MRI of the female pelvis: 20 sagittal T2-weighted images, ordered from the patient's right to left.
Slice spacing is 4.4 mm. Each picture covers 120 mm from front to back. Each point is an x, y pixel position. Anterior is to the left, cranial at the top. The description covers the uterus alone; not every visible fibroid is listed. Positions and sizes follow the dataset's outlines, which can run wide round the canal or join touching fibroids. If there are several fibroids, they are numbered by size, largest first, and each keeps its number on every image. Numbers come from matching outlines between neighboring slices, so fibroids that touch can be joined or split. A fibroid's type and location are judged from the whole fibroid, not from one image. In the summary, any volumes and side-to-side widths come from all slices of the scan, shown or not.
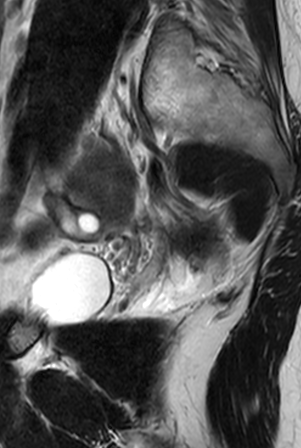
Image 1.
The plane lies through a fibroid, away from the endometrium. At least one fibroid is seen. Fibroid 1: 18 x 16 mm, in the right lateral body, T2 hypointense to the myometrium. Points: fibroid 1 (197, 242).
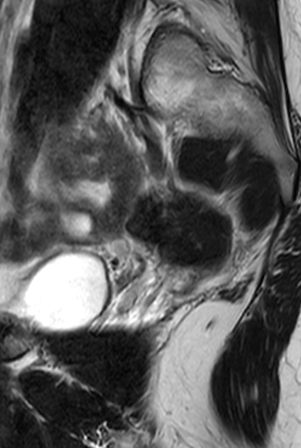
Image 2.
This image runs through a fibroid, away from the endometrium. At least one fibroid is seen. Fibroid 1: 43 x 30 mm, in the right lateral uterine body, T2 hypointense to the myometrium. Points: fibroid 1 (187, 230).
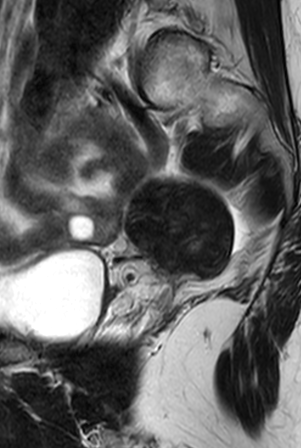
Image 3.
This image runs through a fibroid, away from the endometrium. At least one fibroid is seen. Fibroid 1: 45 x 41 mm, in the right lateral uterine body, T2 hypointense to the myometrium. Points: fibroid 1 (184, 228).
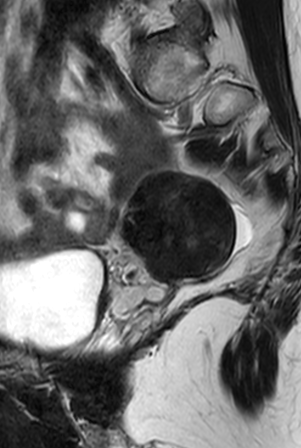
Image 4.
The plane lies through a fibroid, away from the endometrium. At least one fibroid is seen. Fibroid 1: 46 x 44 mm, in the right lateral uterine body, T2 hypointense to the myometrium. Points: fibroid 1 (180, 224).
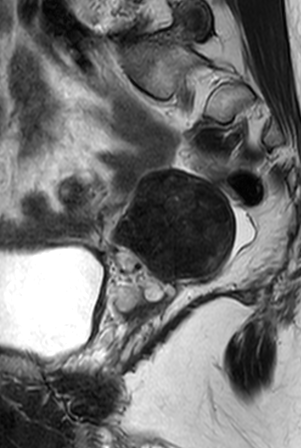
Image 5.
The slice passes through fibroid tissue at the edge of the uterus. One fibroid is recorded on this image. Fibroid 1: 48 x 44 mm, in the right lateral body, T2 hypointense to the myometrium. Points: fibroid 1 (178, 226).
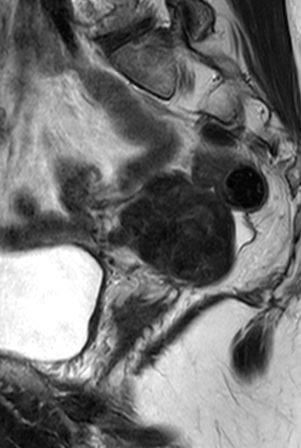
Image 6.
Level: through fibroid tissue at the edge of the uterus. One fibroid is recorded on this image. Fibroid 1: 52 x 40 mm, in the right lateral uterine body, T2 hypointense to the myometrium. Points: fibroid 1 (187, 234).
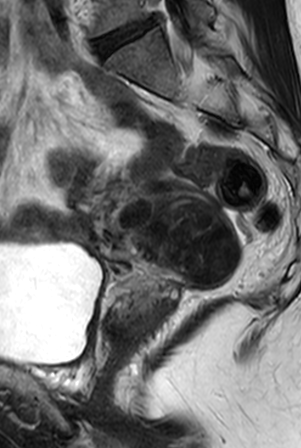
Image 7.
Level: through the right lateral part of the uterus, away from the endometrium. This slice shows at least two fibroids. Fibroid 1: 43 x 33 mm, in the right lateral body. Fibroid 7: 15 x 10 mm, intramural, in the right lateral body. Both are hypointense to the myometrium on T2. Points: myometrium (158, 191), fibroid 1 (189, 239), fibroid 7 (130, 215).
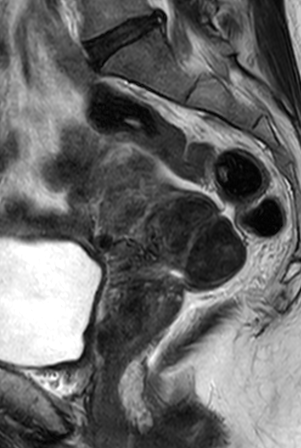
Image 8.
This image runs through the right lateral part of the uterus. Four fibroids are recorded on this image. Fibroid 1: 26 x 22 mm, in the right lateral body, T2 hypointense to the myometrium. Fibroid 2: 14 x 11 mm, in the anterior fundus, T2 hypointense to the myometrium. Fibroid 4: 24 x 17 mm, intramural, in the posterior body, reaching the serosa, T2 hypointense to the myometrium. Fibroid 5: 7 x 6 mm, low in the anterior body, near the isthmus. Points: myometrium (124, 195), fibroid 1 (217, 252), fibroid 2 (71, 172), fibroid 4 (178, 220), fibroid 5 (104, 241).
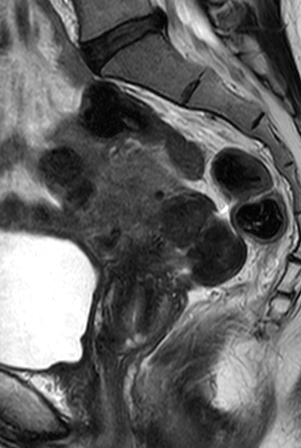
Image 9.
This image runs through the cervix and its canal but beside the endometrium. Four fibroids are recorded on this image. Fibroid 1: 26 x 21 mm, in the right lateral uterine body, T2 hypointense to the myometrium. Fibroid 2: 28 x 19 mm, intramural/subserosal, in the anterior fundus, T2 hypointense to the myometrium. Fibroid 4: 20 x 16 mm, intramural, in the posterior uterine body, T2 hypointense to the myometrium. Fibroid 5: 12 x 8 mm, intramural, low in the anterior body, near the isthmus. At least two nabothian cysts are seen, the largest 5 mm. Points: myometrium (134, 190), endocervical canal (134, 314), fibroid 1 (219, 253), fibroid 2 (65, 170), fibroid 4 (183, 223), fibroid 5 (108, 242), nabothian cyst (138, 337), nabothian cyst (129, 342).
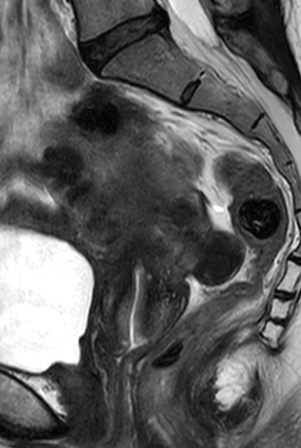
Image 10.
Level: through the endocervical canal, with the endometrium out of plane. This slice shows at least five fibroids. Fibroid 1: 23 x 20 mm, in the right lateral uterine body, T2 hypointense to the myometrium. Fibroid 2: 18 x 16 mm, in the anterior fundus, T2 hypointense to the myometrium. Fibroid 4: 12 x 11 mm, intramural, in the posterior uterine body, T2 hypointense to the myometrium. Fibroid 5: 16 x 12 mm, intramural, in the anterior body just above the isthmus, T2 isointense to the myometrium. Fibroid 10: 12 x 7 mm, intramural, in the anterior body, T2 hypointense to the myometrium. At least two nabothian cysts are seen, the largest 2 mm. Points: myometrium (134, 180), endocervical canal (130, 314), fibroid 1 (223, 253), fibroid 2 (61, 166), fibroid 4 (184, 212), fibroid 5 (100, 230), fibroid 10 (76, 195), nabothian cyst (124, 343), nabothian cyst (138, 338).
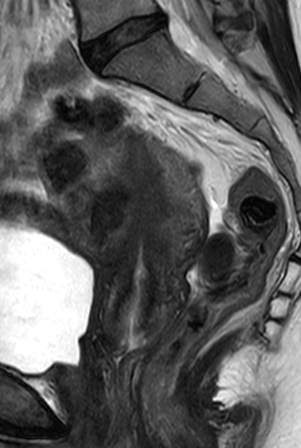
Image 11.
Level: through the endometrial and endocervical canals. Four fibroids are recorded on this image. Fibroid 1: 21 x 15 mm, in the right lateral uterine body, T2 hypointense to the myometrium. Fibroid 2: 21 x 18 mm, intramural/subserosal, in the anterior fundus, T2 hypointense to the myometrium. Fibroid 3: 22 x 17 mm, intramural, in the anterior body, T2 hypointense to the myometrium. Fibroid 9: 7 x 6 mm, intramural, in the posterior fundus. Points: myometrium (164, 212), endocervical canal (131, 314), fibroid 1 (217, 260), fibroid 2 (66, 163), fibroid 3 (107, 217), fibroid 9 (195, 168).
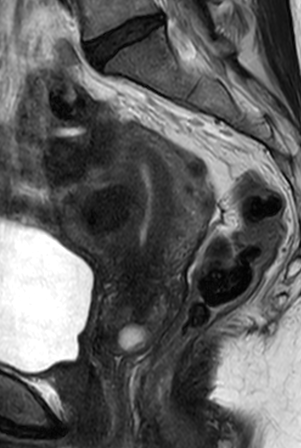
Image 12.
The slice passes through the body of the uterus and its endometrium. This slice shows at least four fibroids. Fibroid 1: 11 x 9 mm, T2 hypointense to the myometrium. Fibroid 2: 38 x 23 mm, at the anterior fundus, T2 hypointense to the myometrium. Fibroid 3: 22 x 18 mm, intramural, in the anterior body, T2 hypointense to the myometrium. Fibroid 9: 8 x 7 mm, intramural, in the posterior fundus. There is a nabothian cyst of 14 mm. Points: myometrium (144, 284), endometrium (144, 168), fibroid 1 (220, 248), fibroid 2 (63, 163), fibroid 3 (107, 209), fibroid 9 (197, 167), nabothian cyst (131, 337).
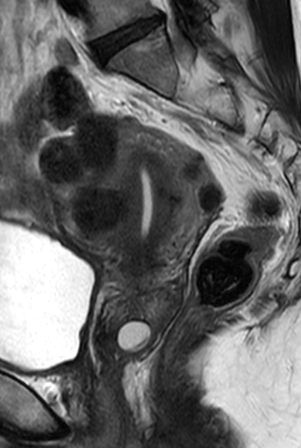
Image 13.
This image runs through the endometrial canal. This slice shows at least four fibroids. Fibroid 2: 37 x 23 mm, intramural/subserosal, at the anterior fundus, T2 hypointense to the myometrium. Fibroid 3: 23 x 21 mm, intramural, in the anterior body, T2 hypointense to the myometrium. Fibroid 8: 12 x 9 mm, intramural/subserosal, in the posterior body, T2 hypointense to the myometrium. Fibroid 9: 7 x 6 mm, intramural, at the posterior fundus. A 14 mm nabothian cyst is seen. Points: myometrium (142, 277), endometrium (147, 196), fibroid 2 (95, 145), fibroid 3 (94, 209), fibroid 8 (209, 197), fibroid 9 (194, 170), nabothian cyst (134, 336).
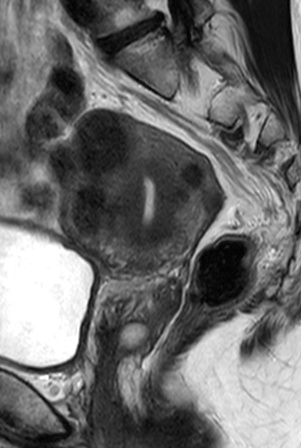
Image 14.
This image runs through the endometrial canal. Four fibroids are recorded on this image. Fibroid 2: 36 x 24 mm, intramural/subserosal, at the anterior fundus, T2 hypointense to the myometrium. Fibroid 3: 21 x 13 mm, intramural, in the anterior uterine body, T2 hypointense to the myometrium. Fibroid 8: 9 x 7 mm, intramural/subserosal, in the posterior uterine body. Fibroid 9: 10 x 9 mm, intramural, at the posterior fundus, T2 hypointense to the myometrium. There is a nabothian cyst of 13 mm. Points: myometrium (124, 245), endometrium (150, 185), fibroid 2 (100, 139), fibroid 3 (89, 203), fibroid 8 (213, 197), fibroid 9 (194, 174), nabothian cyst (131, 335).
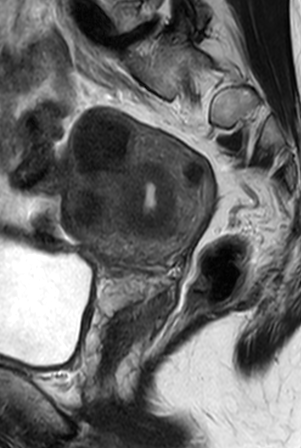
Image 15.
The plane lies through the body of the uterus and its endometrium. This slice shows at least three fibroids. Fibroid 2: 27 x 25 mm, intramural/subserosal, in the anterior fundus. Fibroid 3: 15 x 14 mm, intramural, in the anterior body. Fibroid 9: 9 x 8 mm, intramural, at the posterior fundus. All are hypointense to the myometrium on T2. Fibroid 2 lies 10 mm from the endometrium. Points: myometrium (124, 237), endometrium (150, 203), fibroid 2 (102, 142), fibroid 3 (88, 204), fibroid 9 (194, 173).
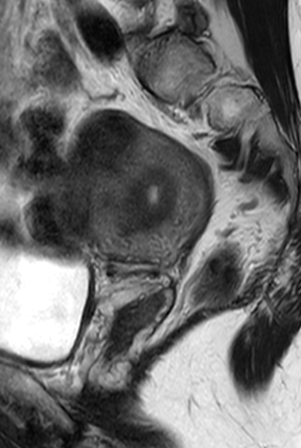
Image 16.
The plane lies through the myometrium, at the margin of the endometrial canal. One fibroid is recorded on this image. Fibroid 2: 24 x 18 mm, intramural/subserosal, in the anterior fundus, T2 hypointense to the myometrium. Points: myometrium (108, 203), endometrium (153, 194), fibroid 2 (107, 138).
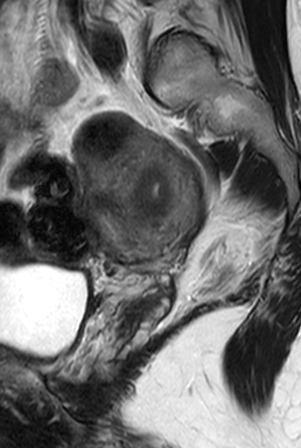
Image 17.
This image runs through the edge of the endometrial canal. This slice shows at least two fibroids. Fibroid 2: 26 x 18 mm, intramural/subserosal, in the anterior fundus, T2 hypointense to the myometrium. Fibroid 6: 14 x 5 mm, intramural/subserosal, in the anterior uterine body. Points: myometrium (149, 225), endometrium (156, 186), fibroid 2 (102, 133), fibroid 6 (107, 203).
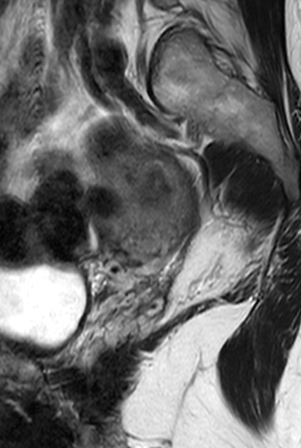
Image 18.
This image runs through the myometrium, at the margin of the endometrial canal. Two fibroids are recorded on this image. Fibroid 2: 14 x 12 mm, at the anterior fundus. Fibroid 6: 14 x 10 mm, intramural/subserosal, in the anterior uterine body. Both are T2 hypointense to the myometrium. Points: myometrium (150, 219), endometrium (156, 177), fibroid 2 (111, 140), fibroid 6 (104, 201).
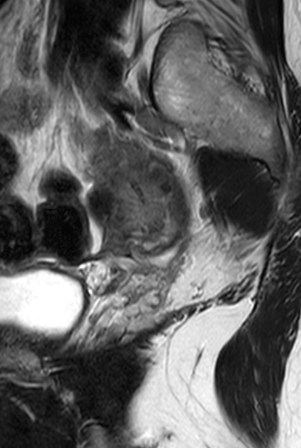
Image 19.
Level: through the left lateral part of the uterus, away from the endometrium. One fibroid is recorded on this image. Fibroid 6: 14 x 9 mm, intramural/subserosal, in the anterior body, T2 hypointense to the myometrium. Points: myometrium (150, 213), fibroid 6 (101, 201).
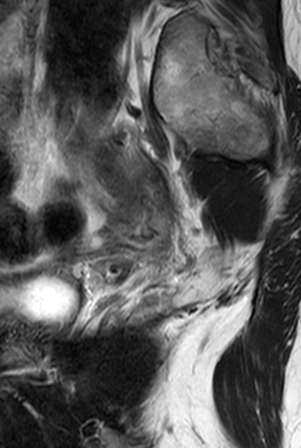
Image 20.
This image runs through the left lateral part of the uterus. Points: myometrium (141, 220).
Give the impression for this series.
- With any fibroids the uterus measures about 89 x 80 x 88 mm (two sagittal diameters x width) and 210 mL.
- Ten fibroids are numbered.
- Fibroid 1, the largest (image 5): 48 x 44 x 53 mm, in the right lateral uterine body, T2 hypointense to the myometrium.
- Fibroid 2 (image 14): 36 x 24 mm, intramural/subserosal, at the anterior fundus, T2 hypointense to the myometrium.
- Fibroid 3 (image 13): 23 x 21 x 22 mm, intramural, in the anterior uterine body, T2 hypointense to the myometrium.
- The fibroids together take up about 70 mL.
- Nabothian cysts measure up to 14 mm.
- The diagnosis of leiomyoma was confirmed by pathology.